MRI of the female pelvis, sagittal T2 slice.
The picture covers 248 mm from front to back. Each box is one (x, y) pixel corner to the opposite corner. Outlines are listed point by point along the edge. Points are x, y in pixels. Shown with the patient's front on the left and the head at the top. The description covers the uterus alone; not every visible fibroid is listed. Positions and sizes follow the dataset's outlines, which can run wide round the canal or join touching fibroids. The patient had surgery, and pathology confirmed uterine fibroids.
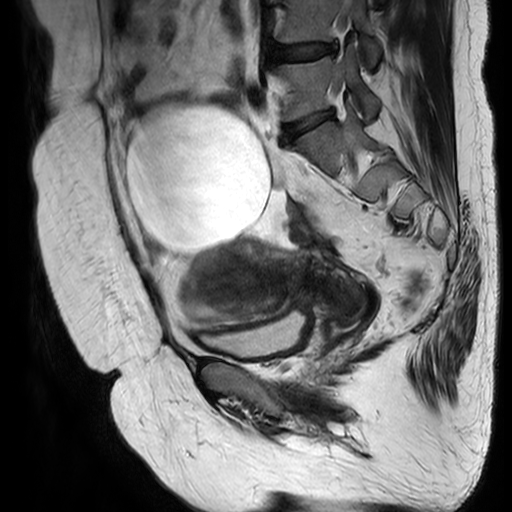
The plane lies through the myometrium beside the endometrial canal.
Positions:
- Uterus: outline 244,240 257,240 276,250 317,250 361,288 366,298 361,315 341,324 311,296 302,294 249,320 204,324 187,316 180,293 196,255